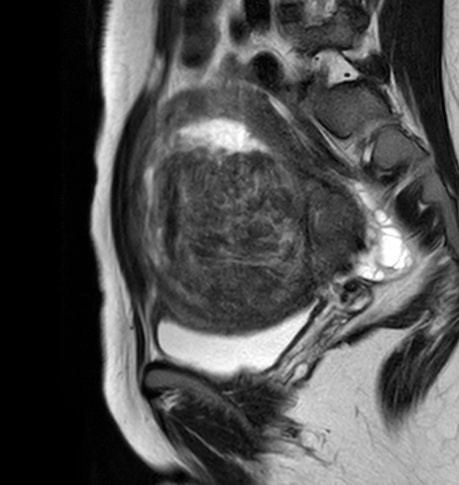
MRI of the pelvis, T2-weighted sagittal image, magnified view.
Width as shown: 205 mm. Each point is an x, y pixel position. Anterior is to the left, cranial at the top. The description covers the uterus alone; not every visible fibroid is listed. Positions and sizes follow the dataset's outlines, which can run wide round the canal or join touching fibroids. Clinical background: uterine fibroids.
Findings: The plane lies through the lateral part of the uterus. At least two fibroids are seen. Fibroid 1 at (224, 217): 87 x 74 mm, heterogeneous T2 signal. Fibroid 2 at (332, 226): 32 x 21 mm, T2 isointense to the myometrium.
Impression: Multiple uterine fibroids, the largest 87 x 74 mm in this plane.